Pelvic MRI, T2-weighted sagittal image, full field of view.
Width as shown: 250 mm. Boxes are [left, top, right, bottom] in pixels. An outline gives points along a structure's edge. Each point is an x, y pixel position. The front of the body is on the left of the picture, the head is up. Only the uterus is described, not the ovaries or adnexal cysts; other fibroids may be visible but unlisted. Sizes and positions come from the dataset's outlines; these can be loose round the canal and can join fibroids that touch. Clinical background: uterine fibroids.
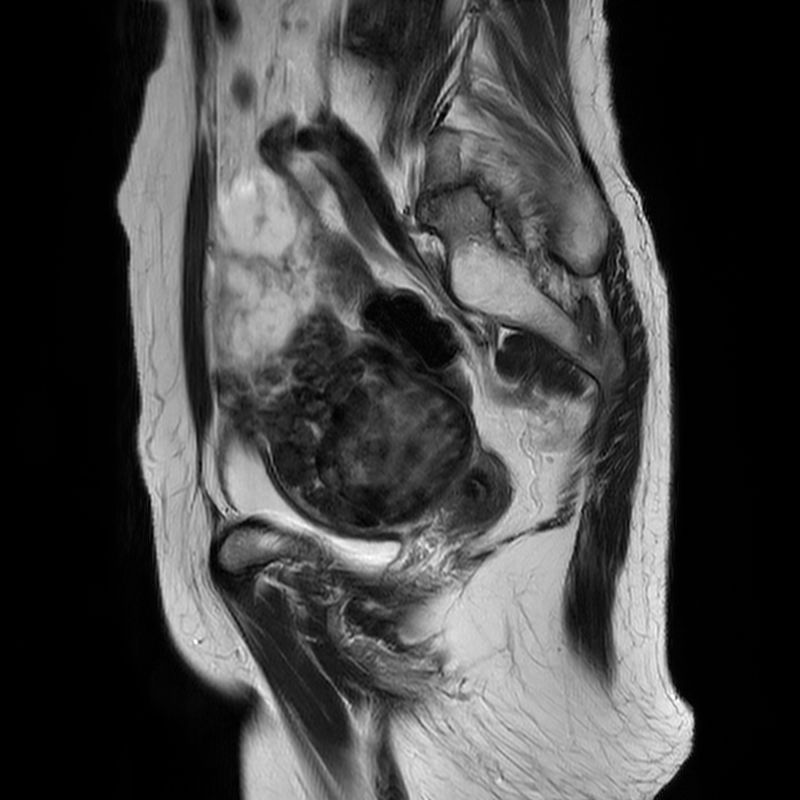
Level: through the uterine canal. A 124 x 68 mm myoma is seen. It has heterogeneous T2 signal.
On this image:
- Uterus with any fibroids: box [212, 166, 508, 535]
- Uterine canal: outline 475,481 482,486 485,490 485,499 483,501 481,500 480,489
- Myoma: outline 252,166 275,168 327,222 346,230 373,269 371,292 361,303 363,327 401,350 428,379 456,390 473,416 477,449 422,519 356,523 310,507 280,473 274,447 217,387 212,205 236,171